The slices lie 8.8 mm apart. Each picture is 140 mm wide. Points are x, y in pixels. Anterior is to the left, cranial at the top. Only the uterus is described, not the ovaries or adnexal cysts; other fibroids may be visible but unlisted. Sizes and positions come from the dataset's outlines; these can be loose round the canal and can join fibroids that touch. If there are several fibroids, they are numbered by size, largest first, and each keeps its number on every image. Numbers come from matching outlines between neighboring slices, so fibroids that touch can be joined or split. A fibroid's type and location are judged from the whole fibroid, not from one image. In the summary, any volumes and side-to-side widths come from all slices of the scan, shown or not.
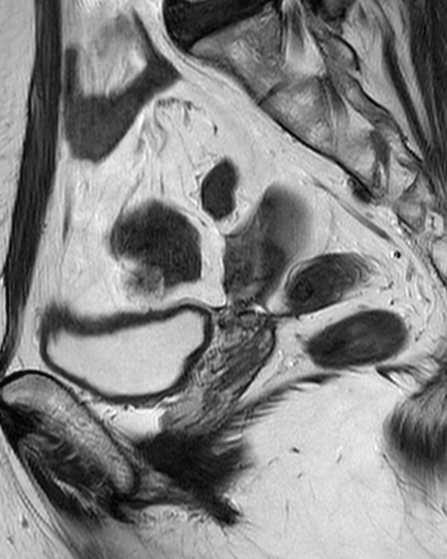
MRI of the female pelvis: 7 sagittal T2 slices, from the patient's left to right.
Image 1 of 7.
Level: through the left lateral part of the uterus.
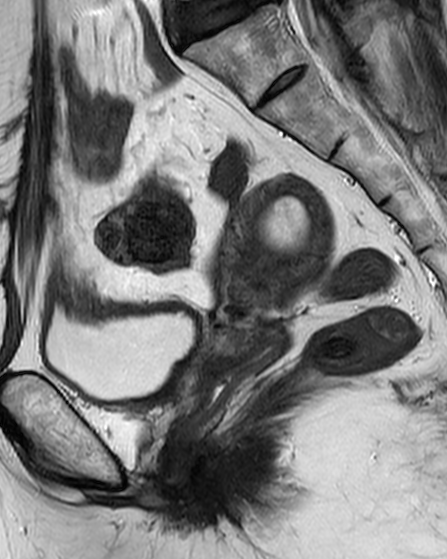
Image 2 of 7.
The slice passes through the endometrial canal.
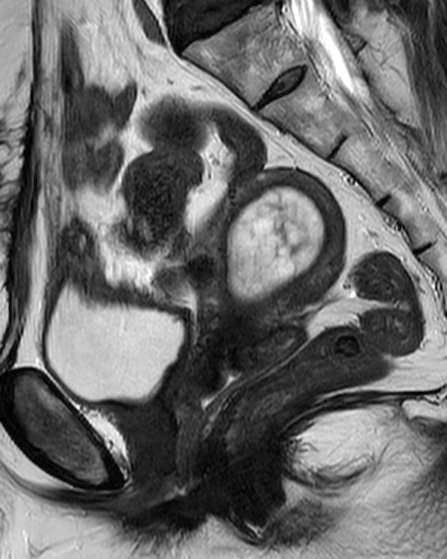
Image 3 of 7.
This image runs through the endometrial canal. One leiomyoma is recorded on this image. Leiomyoma 4 at (201, 271): 1.1 x 0.9 cm, in the anterior isthmus, T2 hypointense to the myometrium.
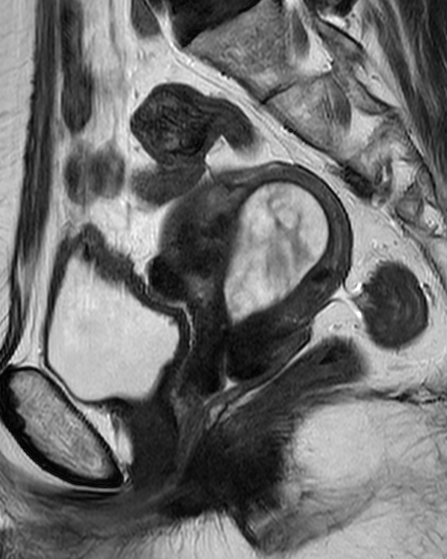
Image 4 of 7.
Level: through the endometrial and endocervical canals. At least three leiomyomas are seen. Leiomyoma 1 at (201, 248): 2.2 x 1.7 cm, low in the anterior body, near the isthmus, T2 hypointense to the myometrium. Leiomyoma 3 at (165, 283): 1.7 x 1.0 cm, intramural/subserosal, at the anterior isthmus, T2 hypointense to the myometrium. Leiomyoma 6 at (320, 276): 7 x 4 mm, low in the posterior body, near the isthmus.
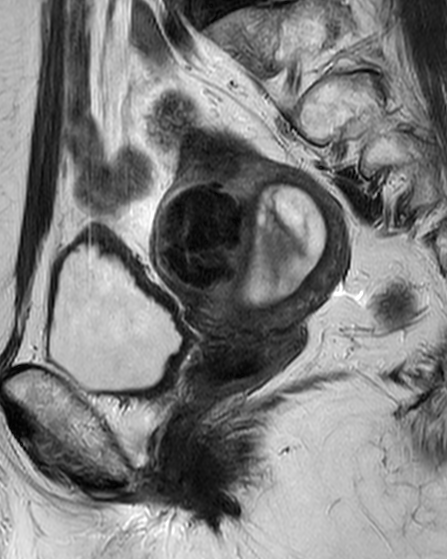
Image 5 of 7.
Level: through the body of the uterus and its endometrium. Two leiomyomas are recorded on this image. Leiomyoma 1 at (196, 225): 3.3 x 2.7 cm, in the anterior body just above the isthmus, T2 hypointense to the myometrium. Leiomyoma 2 at (205, 154): 2.9 x 1.7 cm, at the anterior fundus.
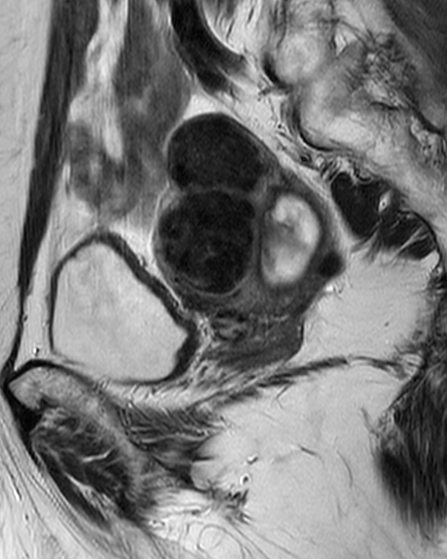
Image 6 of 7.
The plane lies through the endometrial canal. At least three leiomyomas are seen. Leiomyoma 1 at (206, 239): 3.3 x 3.2 cm, low in the anterior body, near the isthmus, T2 hypointense to the myometrium. Leiomyoma 2 at (211, 150): 3.2 x 2.7 cm, in the anterior fundus, T2 hypointense to the myometrium. Leiomyoma 5 at (331, 266): 8 x 6 mm, in the posterior body.
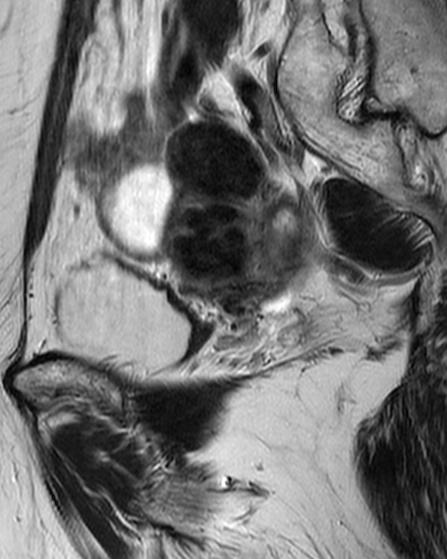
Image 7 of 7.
Level: through the right lateral part of the uterus. Two leiomyomas are recorded on this image. Leiomyoma 1 at (215, 251): 2.7 x 2.6 cm, in the anterior body just above the isthmus. Leiomyoma 2 at (211, 158): 3.2 x 2.5 cm, at the anterior fundus. Both are T2 hypointense to the myometrium.
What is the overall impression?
- The uterus measures 7.9 x 6.0 cm on its largest sagittal section.
- There are at least six leiomyomas.
- Leiomyoma 1, the largest (image 6): 3.3 x 3.2 cm, in the anterior body just above the isthmus, T2 hypointense to the myometrium.
- Leiomyoma 2 (image 7): 3.2 x 2.5 cm, in the anterior fundus, T2 hypointense to the myometrium.
- Leiomyoma 3 (image 4): 1.7 x 1.0 cm, intramural/subserosal, in the anterior isthmus, T2 hypointense to the myometrium.